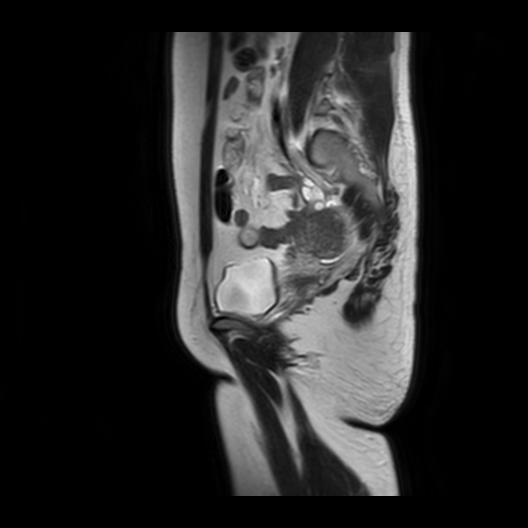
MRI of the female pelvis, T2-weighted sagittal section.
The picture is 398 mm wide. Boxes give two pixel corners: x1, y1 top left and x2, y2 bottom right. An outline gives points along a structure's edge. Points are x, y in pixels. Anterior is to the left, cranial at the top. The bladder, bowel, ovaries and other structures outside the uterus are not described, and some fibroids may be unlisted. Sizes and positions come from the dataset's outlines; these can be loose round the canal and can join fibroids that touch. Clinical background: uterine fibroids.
The plane lies through the lateral part of the uterus, away from the endometrium.
The uterus lies at outline 330,209 337,210 346,221 345,252 329,259 318,259 305,252 289,253 301,227 320,211.